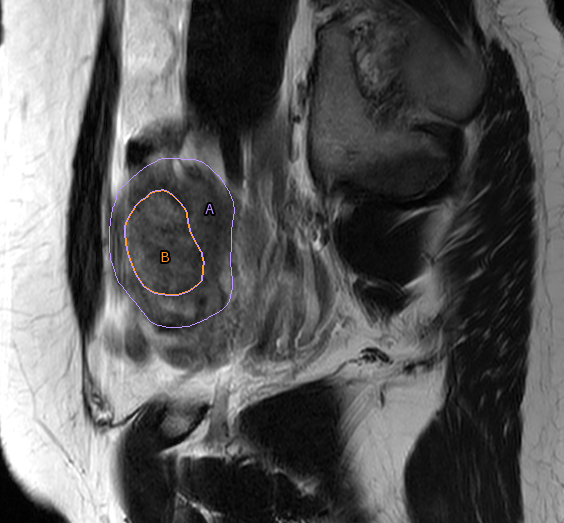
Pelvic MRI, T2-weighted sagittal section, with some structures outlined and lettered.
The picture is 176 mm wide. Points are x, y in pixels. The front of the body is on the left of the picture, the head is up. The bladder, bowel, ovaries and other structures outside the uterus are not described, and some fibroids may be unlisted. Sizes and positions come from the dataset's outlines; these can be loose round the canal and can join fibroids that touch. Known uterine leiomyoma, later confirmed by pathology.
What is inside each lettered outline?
A: myometrium
B: myoma
This image runs through the lateral part of the uterus. There is a 3.3 x 2.3 cm myoma. It is about isointense to the myometrium on T2.